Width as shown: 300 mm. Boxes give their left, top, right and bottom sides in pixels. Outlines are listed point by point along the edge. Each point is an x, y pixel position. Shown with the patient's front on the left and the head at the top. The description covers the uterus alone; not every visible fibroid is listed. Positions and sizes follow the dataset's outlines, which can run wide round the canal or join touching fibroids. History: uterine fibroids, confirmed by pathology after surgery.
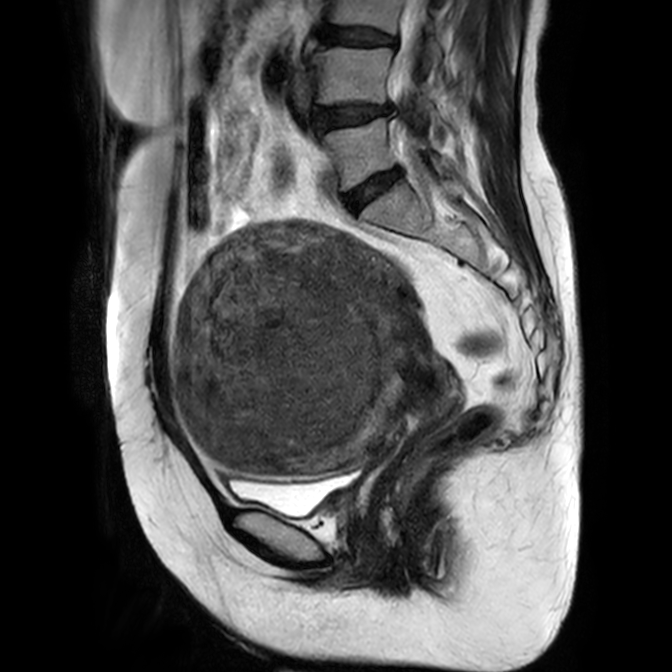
MRI of the female pelvis, T2-weighted sagittal section.
The slice passes through the lateral part of the uterus, away from the endometrium. A leiomyoma measures 91 x 74 mm. It is T2 isointense to the myometrium.
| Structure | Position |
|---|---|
| uterus with any fibroids | outline (275, 223) (315, 223) (348, 232) (402, 276) (423, 307) (431, 344) (459, 374) (463, 394) (452, 414) (428, 423) (403, 419) (363, 459) (316, 475) (257, 473) (220, 459) (200, 444) (185, 421) (176, 383) (178, 307) (190, 277) (216, 243) (250, 226) |
| leiomyoma | outline (251, 270) (285, 271) (334, 289) (370, 324) (381, 350) (381, 383) (353, 439) (318, 452) (283, 455) (266, 448) (258, 434) (236, 419) (209, 361) (206, 341) (212, 311) (229, 279) |